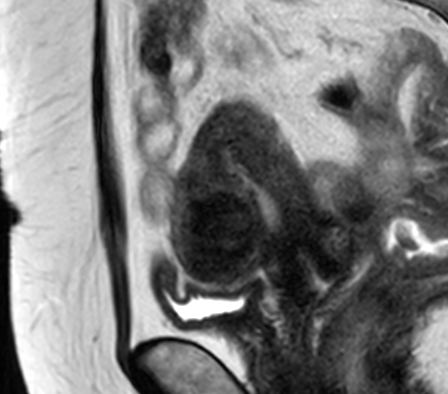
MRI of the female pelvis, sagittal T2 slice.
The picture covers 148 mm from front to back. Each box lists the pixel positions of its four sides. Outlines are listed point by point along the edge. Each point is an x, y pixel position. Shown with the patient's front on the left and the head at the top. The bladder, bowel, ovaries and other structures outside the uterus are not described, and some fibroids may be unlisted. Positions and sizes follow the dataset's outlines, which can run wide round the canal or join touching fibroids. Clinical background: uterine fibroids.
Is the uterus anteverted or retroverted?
Anteverted uterus.
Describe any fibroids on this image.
There is a 3.0 x 2.8 cm intramural/subserosal leiomyoma in the anterior body just above the isthmus at (219, 235). It bulges the serosal contour. It is T2 hypointense to the myometrium.
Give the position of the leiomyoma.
Box left=181, top=192, right=257, bottom=275.
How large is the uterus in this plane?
Size of the uterus in this plane: 7.4 x 5.6 cm, leiomyomas included.